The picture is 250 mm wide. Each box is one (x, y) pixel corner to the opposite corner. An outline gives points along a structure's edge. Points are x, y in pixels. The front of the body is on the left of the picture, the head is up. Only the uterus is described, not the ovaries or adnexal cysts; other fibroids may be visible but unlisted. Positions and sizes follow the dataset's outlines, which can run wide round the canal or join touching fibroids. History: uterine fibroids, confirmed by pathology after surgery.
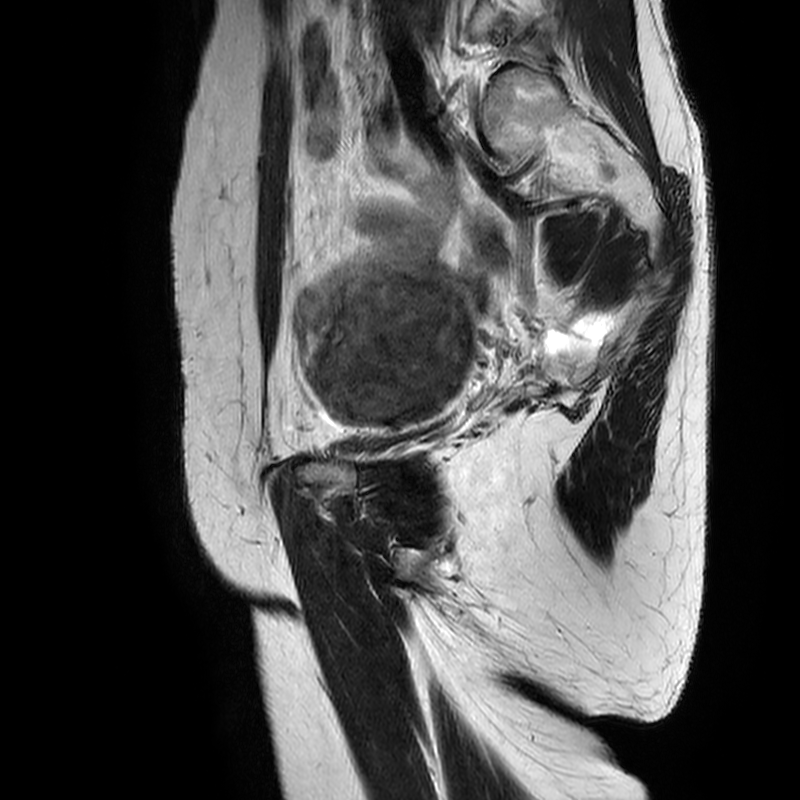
MRI of the pelvis, T2-weighted sagittal image, full field of view.
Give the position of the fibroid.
Box (300, 272) to (478, 428).
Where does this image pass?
The plane lies through a fibroid, away from the endometrium.
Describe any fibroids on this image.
A 6.0 x 5.2 cm fibroid is seen.